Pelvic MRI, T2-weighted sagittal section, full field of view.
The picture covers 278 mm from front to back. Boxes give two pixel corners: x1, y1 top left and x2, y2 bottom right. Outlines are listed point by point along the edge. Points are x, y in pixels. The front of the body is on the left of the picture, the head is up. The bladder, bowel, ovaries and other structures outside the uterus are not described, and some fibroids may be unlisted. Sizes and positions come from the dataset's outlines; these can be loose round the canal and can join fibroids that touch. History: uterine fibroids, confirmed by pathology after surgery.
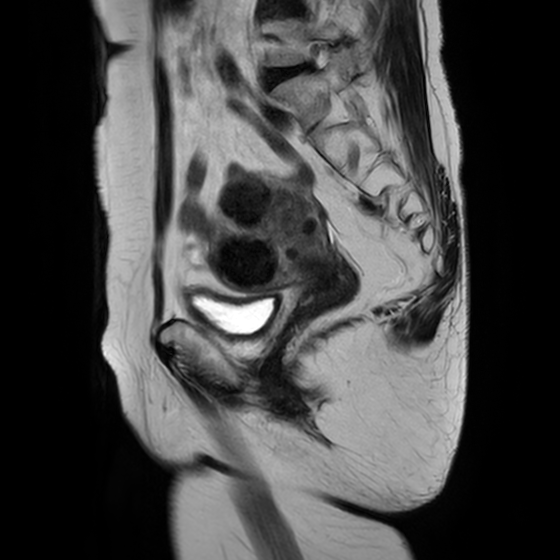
This image runs through the myometrium, with the endometrium out of plane. Four fibroids are recorded on this image. Fibroid 1: 3.1 x 2.8 cm, intramural, T2 hypointense to the myometrium. Fibroid 2: 2.8 x 2.6 cm, intramural/subserosal, T2 hypointense to the myometrium. Fibroid 3: 10 x 7 mm. Fibroid 4: 7 x 6 mm, intramural.
Uterus with any fibroids: box x1=208 y1=172 x2=356 y2=306.
Fibroid 1 occupies box x1=219 y1=234 x2=276 y2=286.
Fibroid 2 occupies box x1=217 y1=172 x2=268 y2=226.
Fibroid 3: box x1=303 y1=217 x2=317 y2=233.
Fibroid 4 occupies box x1=285 y1=248 x2=297 y2=258.